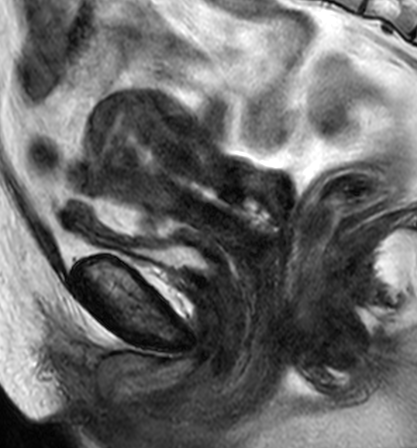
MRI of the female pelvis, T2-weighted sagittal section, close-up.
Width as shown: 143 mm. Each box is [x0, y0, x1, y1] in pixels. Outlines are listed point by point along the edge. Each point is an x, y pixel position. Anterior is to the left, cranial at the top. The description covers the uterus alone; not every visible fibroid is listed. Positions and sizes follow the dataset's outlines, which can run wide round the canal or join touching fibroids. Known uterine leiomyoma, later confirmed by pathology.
This image runs along the endocervical canal and up the endometrial canal. Anteverted uterus. The uterus is 7.8 x 4.6 cm on this image, myomas included. A submucosal myoma in the anterior body just below the fundus at (123, 161) measures 1.3 x 1.1 cm. It is about isointense to the myometrium on T2. At least two nabothian cysts are seen, the largest 6 mm.